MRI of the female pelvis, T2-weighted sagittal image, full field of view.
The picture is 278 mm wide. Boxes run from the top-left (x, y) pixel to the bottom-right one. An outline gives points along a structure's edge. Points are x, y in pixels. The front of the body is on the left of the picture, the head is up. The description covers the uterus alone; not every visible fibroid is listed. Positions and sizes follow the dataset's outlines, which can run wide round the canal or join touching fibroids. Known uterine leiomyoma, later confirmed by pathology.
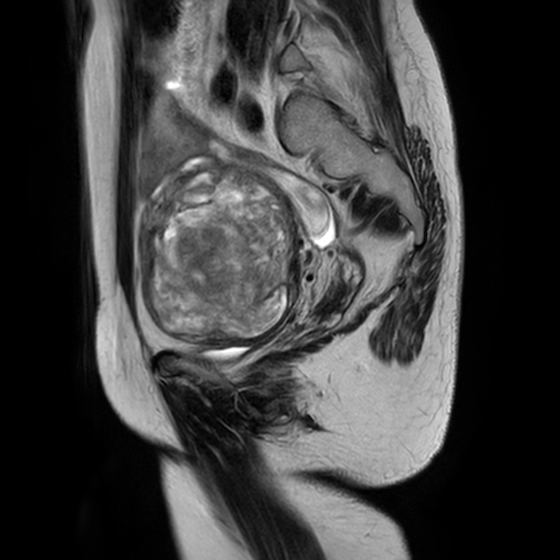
The plane lies through the lateral part of the uterus, away from the endometrium. There is an 8.8 x 7.8 cm fibroid. It has heterogeneous T2 signal.